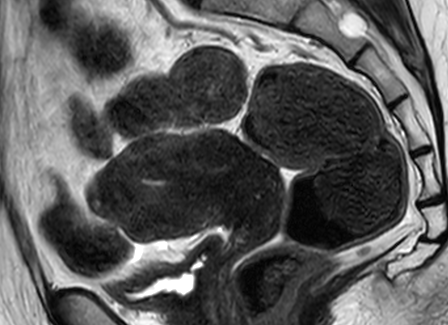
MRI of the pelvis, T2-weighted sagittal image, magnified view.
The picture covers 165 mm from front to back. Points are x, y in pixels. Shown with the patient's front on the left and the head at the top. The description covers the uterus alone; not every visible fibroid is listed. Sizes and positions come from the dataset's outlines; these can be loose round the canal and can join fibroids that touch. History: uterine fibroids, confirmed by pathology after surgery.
This image runs through the myometrium, at the margin of the endometrial canal. This slice shows at least five fibroids. Fibroid 1: 16 x 14 mm, intramural, at the posterior isthmus, T2 isointense to the myometrium. Fibroid 2: 16 x 11 mm, intramural, in the anterior body just below the fundus, T2 isointense to the myometrium. Fibroid 3: 14 x 9 mm, intramural, in the anterior fundus, T2 isointense to the myometrium. Fibroid 4: 5 x 4 mm, intramural/subserosal, at the posterior fundus. Fibroid 5: 4 x 3 mm, intramural/subserosal, at the posterior fundus.
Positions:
- Cervical stroma: (245, 194)
- Endometrium: (144, 181)
- Fibroid 1: (210, 154)
- Fibroid 2: (147, 220)
- Fibroid 3: (119, 194)
- Fibroid 4: (148, 143)
- Fibroid 5: (134, 148)